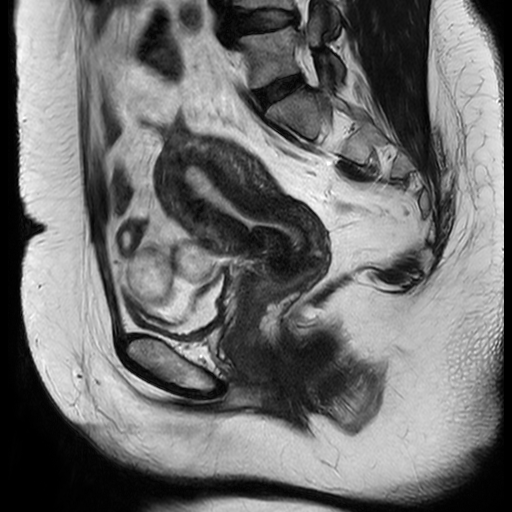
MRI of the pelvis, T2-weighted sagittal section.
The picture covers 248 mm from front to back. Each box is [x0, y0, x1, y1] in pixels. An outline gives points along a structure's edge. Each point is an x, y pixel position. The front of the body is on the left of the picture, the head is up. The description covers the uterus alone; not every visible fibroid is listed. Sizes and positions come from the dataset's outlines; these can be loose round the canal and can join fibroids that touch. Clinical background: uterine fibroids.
Level: through the body of the uterus and its endometrium. Endometrial thickness is about 8 mm here.
The whole uterus lies at box [154, 130, 329, 281].
The endometrial canal occupies outline 188,165 195,165 205,172 226,197 241,211 260,220 280,221 298,228 305,238 305,245 296,251 288,233 271,225 255,225 249,229 237,218 213,206 203,197 193,195 193,188 189,187 186,182 186,169.